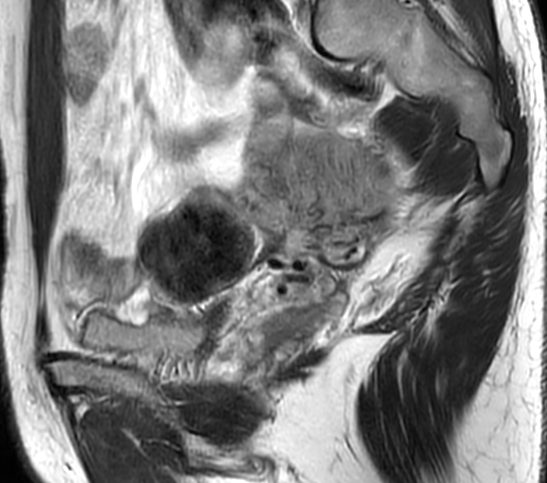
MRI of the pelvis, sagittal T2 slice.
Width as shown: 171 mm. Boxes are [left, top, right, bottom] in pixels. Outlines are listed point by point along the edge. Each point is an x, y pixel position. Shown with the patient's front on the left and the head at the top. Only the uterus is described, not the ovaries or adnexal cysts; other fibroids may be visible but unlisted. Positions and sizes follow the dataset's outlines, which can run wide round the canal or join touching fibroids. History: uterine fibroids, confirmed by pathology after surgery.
Level: through the lateral part of the uterus, away from the endometrium. A 37 x 34 mm subserosal fibroid is seen. More than half of it projects beyond the myometrium. It is T2 hypointense to the myometrium.
Uterus with any fibroids: box [136, 131, 395, 303].
The fibroid lies at box [136, 196, 253, 303].